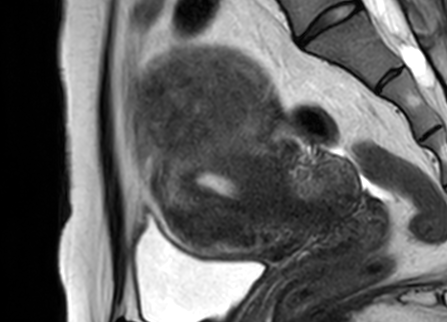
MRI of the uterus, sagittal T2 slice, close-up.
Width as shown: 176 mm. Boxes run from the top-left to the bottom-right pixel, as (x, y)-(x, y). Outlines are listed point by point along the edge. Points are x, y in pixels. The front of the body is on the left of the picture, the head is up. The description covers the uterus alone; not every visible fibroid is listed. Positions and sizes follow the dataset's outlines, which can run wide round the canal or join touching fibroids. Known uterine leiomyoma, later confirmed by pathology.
This image runs through the endometrial canal. Two leiomyomas are recorded on this image. Leiomyoma 1 at (194, 97): 57 x 43 mm, in the posterior body and fundus, T2 isointense to the myometrium. Leiomyoma 2 at (338, 183): 24 x 19 mm, intramural/subserosal, in the posterior isthmus, T2 isointense to the myometrium.